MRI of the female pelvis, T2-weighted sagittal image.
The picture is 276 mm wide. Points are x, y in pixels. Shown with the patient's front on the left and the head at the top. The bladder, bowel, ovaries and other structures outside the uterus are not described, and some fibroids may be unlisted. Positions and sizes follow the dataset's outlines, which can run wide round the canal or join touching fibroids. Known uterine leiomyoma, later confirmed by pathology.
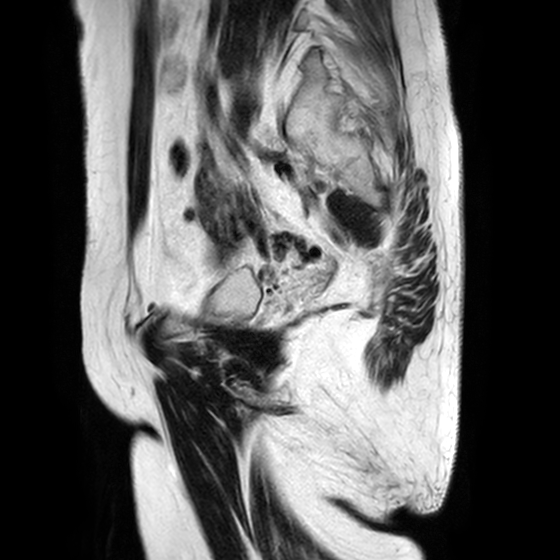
The plane lies through the lateral part of the uterus, away from the endometrium.
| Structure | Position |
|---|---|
| myometrium | (229, 211) |